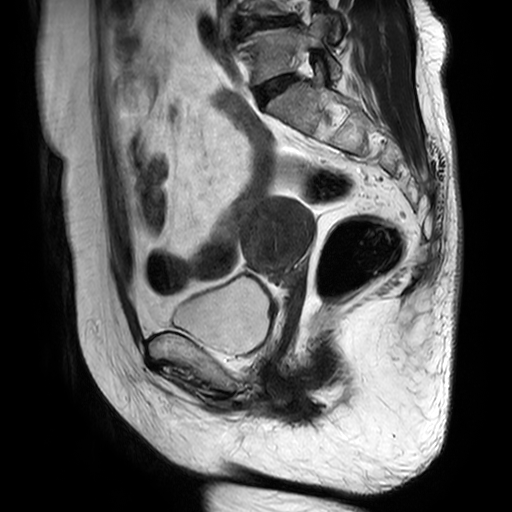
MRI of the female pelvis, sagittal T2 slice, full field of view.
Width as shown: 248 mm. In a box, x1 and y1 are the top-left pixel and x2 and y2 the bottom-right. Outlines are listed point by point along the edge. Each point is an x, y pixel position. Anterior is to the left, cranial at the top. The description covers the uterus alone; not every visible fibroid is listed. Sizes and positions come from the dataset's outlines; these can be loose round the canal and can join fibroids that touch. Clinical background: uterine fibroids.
This image runs through the myometrium, at the margin of the endometrial canal.
[{"name": "whole uterus", "at": "outline 270,195 289,196 308,209 314,233 291,266 262,273 247,266 240,232 247,212"}, {"name": "endometrium", "at": "outline 273,221 275,222 276,251 275,250 275,230 273,225"}]